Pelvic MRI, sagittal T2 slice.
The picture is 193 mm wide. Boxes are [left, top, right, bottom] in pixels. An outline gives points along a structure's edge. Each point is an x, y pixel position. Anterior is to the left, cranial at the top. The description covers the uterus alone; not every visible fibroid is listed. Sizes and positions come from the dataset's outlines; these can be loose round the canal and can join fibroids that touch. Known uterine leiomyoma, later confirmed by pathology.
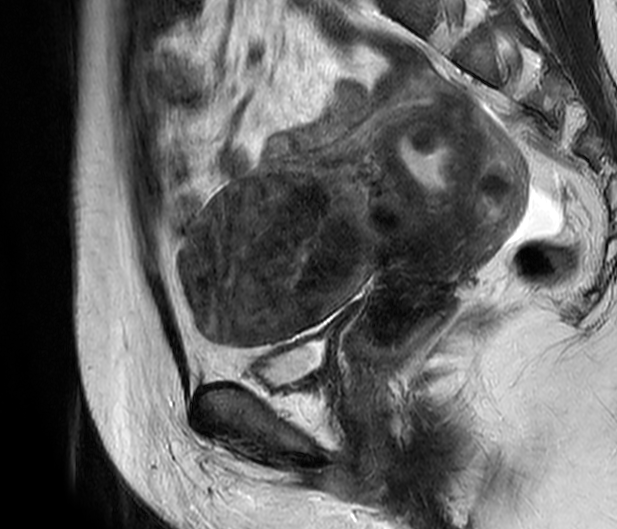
Level: through the body of the uterus and its endometrium. This slice shows at least five myomas. Myoma 1: 6.6 x 5.5 cm, subserosal, T2 isointense to the myometrium. Myoma 2: 2.1 x 1.4 cm, in the posterior fundus, T2 isointense to the myometrium. Myoma 3: 1.1 x 0.9 cm, submucosal, T2 isointense to the myometrium. Myoma 4: 1.1 x 1.0 cm, intramural, low in the anterior body, near the isthmus, T2 hypointense to the myometrium. Myoma 5: 8 x 5 mm, intramural, in the posterior body.
The whole uterus lies at box [178, 90, 529, 352].
The endometrium is seen at box [401, 123, 451, 194].
Myoma 1 occupies box [178, 165, 364, 347].
Myoma 2: box [438, 93, 486, 154].
Myoma 3 lies at box [413, 125, 445, 155].
Myoma 4 occupies box [370, 207, 396, 236].
Myoma 5 lies at box [483, 178, 507, 193].